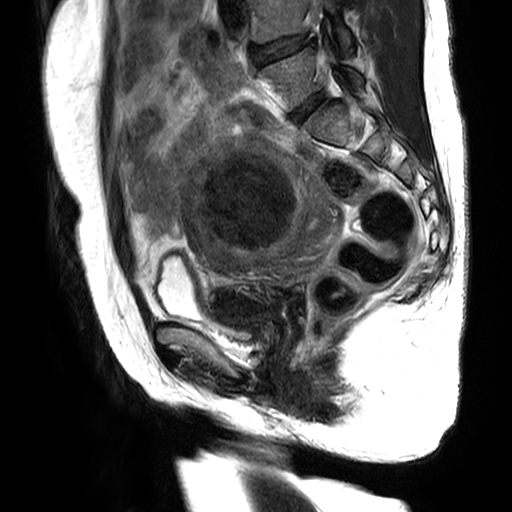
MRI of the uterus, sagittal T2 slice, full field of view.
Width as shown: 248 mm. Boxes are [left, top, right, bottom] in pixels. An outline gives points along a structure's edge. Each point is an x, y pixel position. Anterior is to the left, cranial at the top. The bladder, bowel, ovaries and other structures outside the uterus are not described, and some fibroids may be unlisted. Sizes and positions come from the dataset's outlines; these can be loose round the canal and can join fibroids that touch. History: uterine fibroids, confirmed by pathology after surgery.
This image runs through the edge of the endometrial canal. An intramural fibroid in the anterior uterine body measures 4.9 x 4.7 cm. It is T2 hypointense to the myometrium.
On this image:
- Uterus with any fibroids: box [182, 134, 344, 325]
- Endometrium: outline 316,220 312,228 306,230
- Fibroid: box [201, 149, 295, 248]